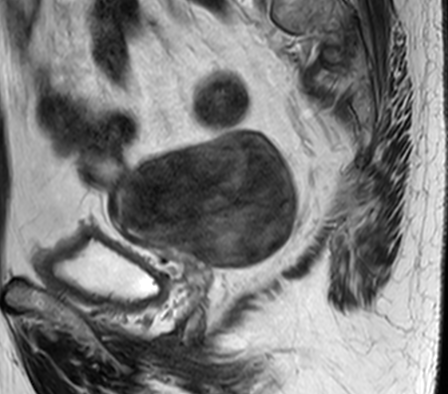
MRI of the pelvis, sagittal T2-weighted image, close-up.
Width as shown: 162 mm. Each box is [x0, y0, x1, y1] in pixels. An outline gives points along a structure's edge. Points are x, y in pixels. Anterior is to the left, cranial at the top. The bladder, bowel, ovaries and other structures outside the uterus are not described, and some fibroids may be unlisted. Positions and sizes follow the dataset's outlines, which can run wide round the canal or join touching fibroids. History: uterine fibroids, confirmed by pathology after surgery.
The plane lies through fibroid tissue at the edge of the uterus. There is a 68 x 51 mm myoma.
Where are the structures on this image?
The myoma is seen at box [107, 131, 293, 268].